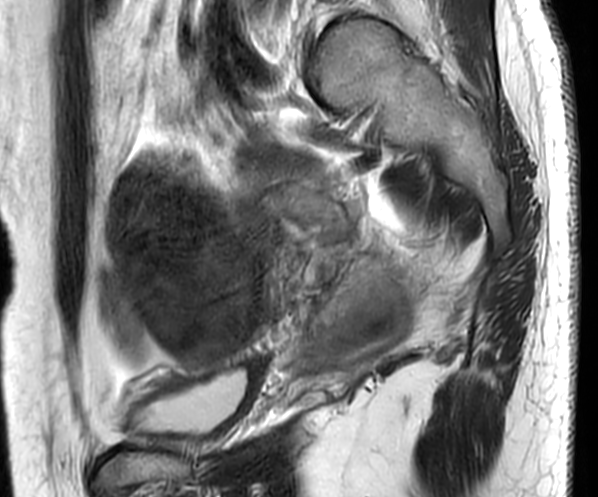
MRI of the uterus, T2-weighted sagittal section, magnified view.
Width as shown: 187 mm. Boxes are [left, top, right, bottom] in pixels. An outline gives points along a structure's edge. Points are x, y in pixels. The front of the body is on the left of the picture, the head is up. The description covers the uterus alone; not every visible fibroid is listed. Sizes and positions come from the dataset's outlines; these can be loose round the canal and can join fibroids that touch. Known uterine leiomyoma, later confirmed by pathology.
Level: through the lateral part of the uterus, away from the endometrium. A subserosal myoma measures 66 x 40 mm. On T2 it is hypointense relative to the myometrium.
Uterus with any fibroids (part 1): box [107, 150, 302, 365].
The uterus with any fibroids (part 2) is seen at box [296, 281, 402, 366].
The myoma is seen at box [107, 168, 257, 365].